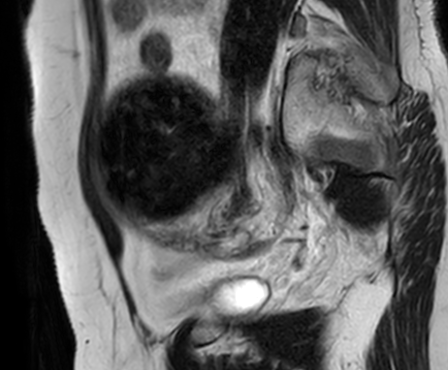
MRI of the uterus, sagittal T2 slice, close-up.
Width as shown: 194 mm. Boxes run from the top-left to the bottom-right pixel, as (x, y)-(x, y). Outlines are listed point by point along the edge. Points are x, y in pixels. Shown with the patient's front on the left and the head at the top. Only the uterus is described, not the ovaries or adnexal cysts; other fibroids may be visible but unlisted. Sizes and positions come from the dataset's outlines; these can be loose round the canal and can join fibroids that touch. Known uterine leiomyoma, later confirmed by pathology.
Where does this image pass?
This image runs through the lateral part of the uterus.
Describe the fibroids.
There is a 78 x 64 mm intramural/subserosal myoma. It lies mostly within the myometrium and has a subserosal part. It is hypointense to the myometrium on T2.
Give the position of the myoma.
Box (95, 77)-(253, 220).